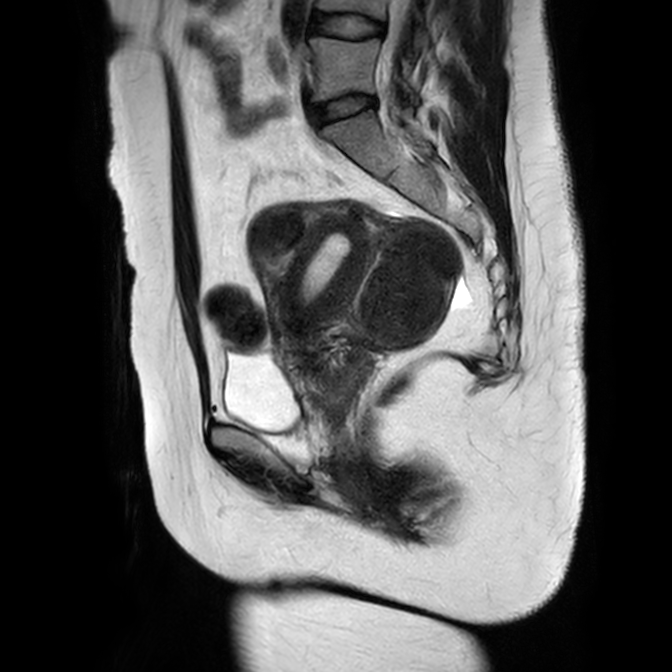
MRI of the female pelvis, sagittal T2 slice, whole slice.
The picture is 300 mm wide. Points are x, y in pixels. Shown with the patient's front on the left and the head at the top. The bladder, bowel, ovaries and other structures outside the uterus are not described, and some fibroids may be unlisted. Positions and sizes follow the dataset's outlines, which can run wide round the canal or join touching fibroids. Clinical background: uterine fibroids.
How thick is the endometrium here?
Endometrial thickness is about 11 mm here.
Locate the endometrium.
(320, 270).
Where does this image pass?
This image runs through the body of the uterus and its endometrium.
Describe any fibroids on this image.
At least three leiomyomas are seen. Leiomyoma 1 at (406, 299): 5.8 x 4.0 cm, intramural/subserosal, in the posterior uterine body. Leiomyoma 2 at (275, 233): 2.7 x 2.1 cm, intramural/subserosal, in the anterior uterine body, T2 hypointense to the myometrium. Leiomyoma 3 at (354, 213): 8 x 7 mm, intramural, in the fundus. Leiomyoma 1 bulges the serosal contour. The distance from leiomyoma 1 to the endometrium is 13 mm.